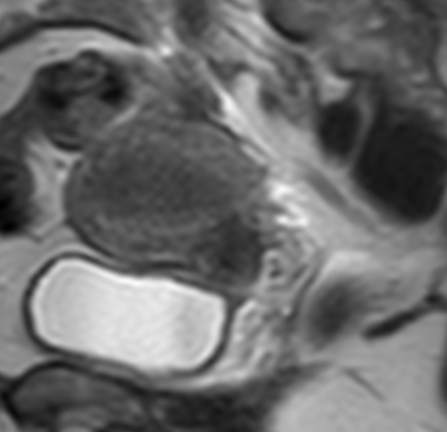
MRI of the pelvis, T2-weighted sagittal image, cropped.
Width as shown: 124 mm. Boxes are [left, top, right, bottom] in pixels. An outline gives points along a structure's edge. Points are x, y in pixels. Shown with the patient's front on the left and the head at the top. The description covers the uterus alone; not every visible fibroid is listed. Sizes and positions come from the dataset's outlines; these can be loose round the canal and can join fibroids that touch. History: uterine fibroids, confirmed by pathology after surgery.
This image runs through the lateral part of the uterus, away from the endometrium. There is a 20 x 18 mm intramural/subserosal leiomyoma at (229, 254). It is hypointense to the myometrium on T2.